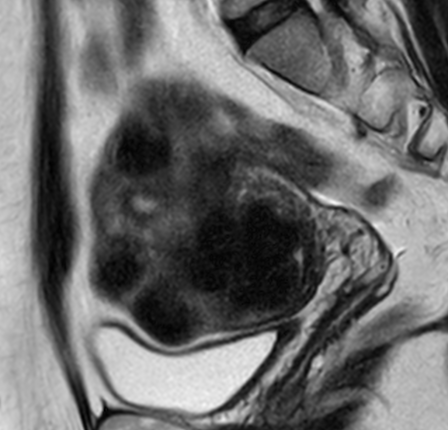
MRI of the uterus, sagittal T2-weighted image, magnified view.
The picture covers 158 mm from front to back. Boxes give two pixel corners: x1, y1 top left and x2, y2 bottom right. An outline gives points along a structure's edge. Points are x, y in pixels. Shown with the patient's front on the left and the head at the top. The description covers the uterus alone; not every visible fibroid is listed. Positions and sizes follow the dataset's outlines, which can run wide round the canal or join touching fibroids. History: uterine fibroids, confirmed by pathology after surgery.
Level: through the endometrial canal. This slice shows at least four fibroids. Fibroid 1: 43 x 40 mm, intramural, in the anterior uterine body. Fibroid 2: 28 x 20 mm, intramural/subserosal, in the anterior body. Fibroid 3: 21 x 20 mm, intramural, in the posterior fundus. Fibroid 4: 17 x 16 mm, intramural, in the anterior fundus. All are T2 hypointense to the myometrium.
[{"name": "whole uterus", "at": "box x1=90 y1=81 x2=325 y2=346"}, {"name": "endometrial canal", "at": "box x1=128 y1=194 x2=159 y2=214"}, {"name": "fibroid 1", "at": "box x1=190 y1=201 x2=302 y2=319"}, {"name": "fibroid 2", "at": "box x1=133 y1=272 x2=194 y2=346"}, {"name": "fibroid 3", "at": "box x1=115 y1=122 x2=167 y2=175"}, {"name": "fibroid 4", "at": "box x1=98 y1=251 x2=144 y2=297"}]